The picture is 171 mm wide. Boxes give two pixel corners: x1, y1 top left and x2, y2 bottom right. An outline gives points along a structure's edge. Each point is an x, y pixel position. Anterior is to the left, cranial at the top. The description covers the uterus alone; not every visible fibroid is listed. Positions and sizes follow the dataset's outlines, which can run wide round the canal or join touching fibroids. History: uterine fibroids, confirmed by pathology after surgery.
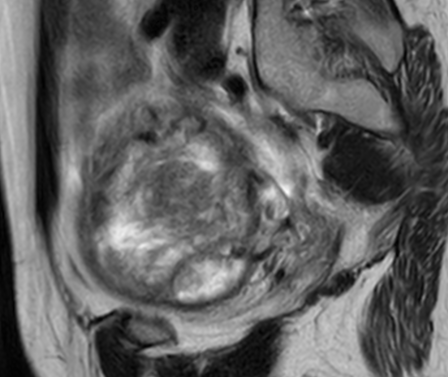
MRI of the pelvis, sagittal T2 slice.
Level: through the lateral part of the uterus, away from the endometrium. A 6.6 x 6.4 cm fibroid is seen. It has heterogeneous T2 signal.